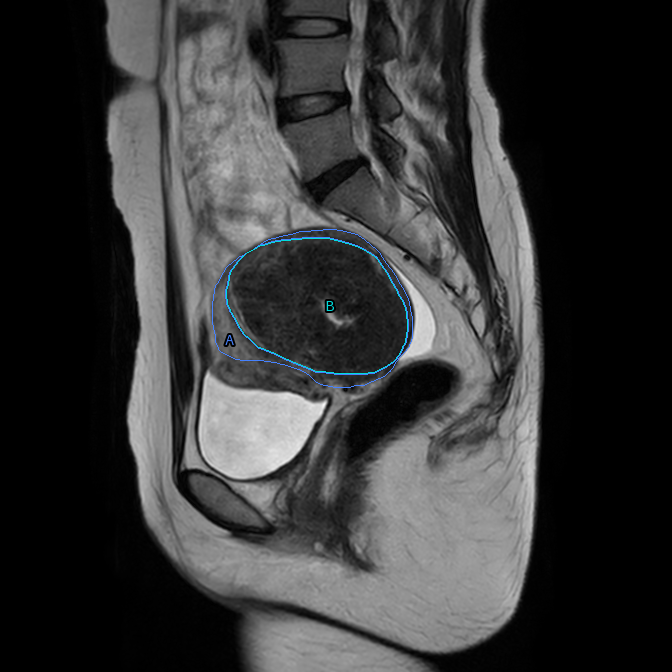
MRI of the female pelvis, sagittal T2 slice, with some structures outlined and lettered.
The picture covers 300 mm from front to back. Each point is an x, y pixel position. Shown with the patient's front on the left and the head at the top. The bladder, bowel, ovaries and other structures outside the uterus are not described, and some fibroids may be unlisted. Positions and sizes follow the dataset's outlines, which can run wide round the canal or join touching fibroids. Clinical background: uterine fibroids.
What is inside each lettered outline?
A: myometrium
B: fibroid
The plane lies through the lateral part of the uterus. There is an 85 x 59 mm fibroid. It is hypointense to the myometrium on T2.